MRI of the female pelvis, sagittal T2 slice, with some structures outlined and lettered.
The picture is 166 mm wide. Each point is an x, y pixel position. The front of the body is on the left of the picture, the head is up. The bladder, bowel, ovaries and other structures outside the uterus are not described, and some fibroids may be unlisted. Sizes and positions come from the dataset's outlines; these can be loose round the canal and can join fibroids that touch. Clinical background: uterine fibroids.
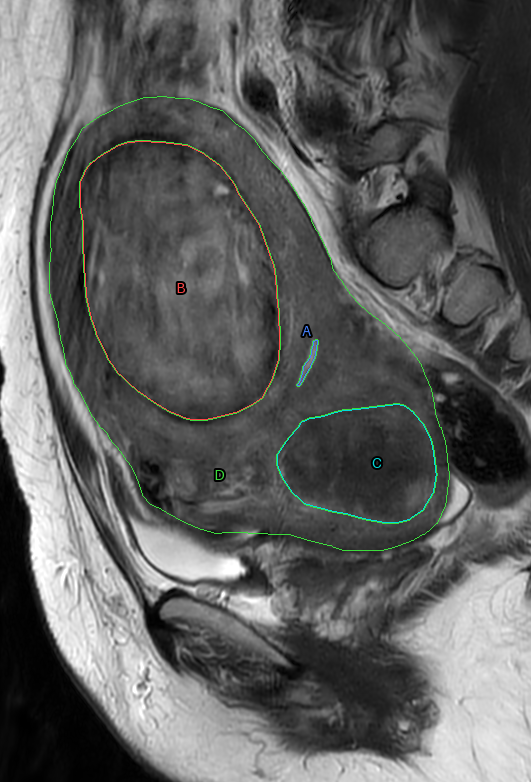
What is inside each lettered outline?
A: endometrial canal
B: fibroid 1
C: fibroid 2
D: myometrium
Level: through the edge of the endometrial canal. At least two fibroids are seen. Fibroid 1 at (181, 288): 92 x 61 mm, intramural. Fibroid 2 at (377, 463): 50 x 38 mm, in the posterior uterine body, T2 hypointense to the myometrium.